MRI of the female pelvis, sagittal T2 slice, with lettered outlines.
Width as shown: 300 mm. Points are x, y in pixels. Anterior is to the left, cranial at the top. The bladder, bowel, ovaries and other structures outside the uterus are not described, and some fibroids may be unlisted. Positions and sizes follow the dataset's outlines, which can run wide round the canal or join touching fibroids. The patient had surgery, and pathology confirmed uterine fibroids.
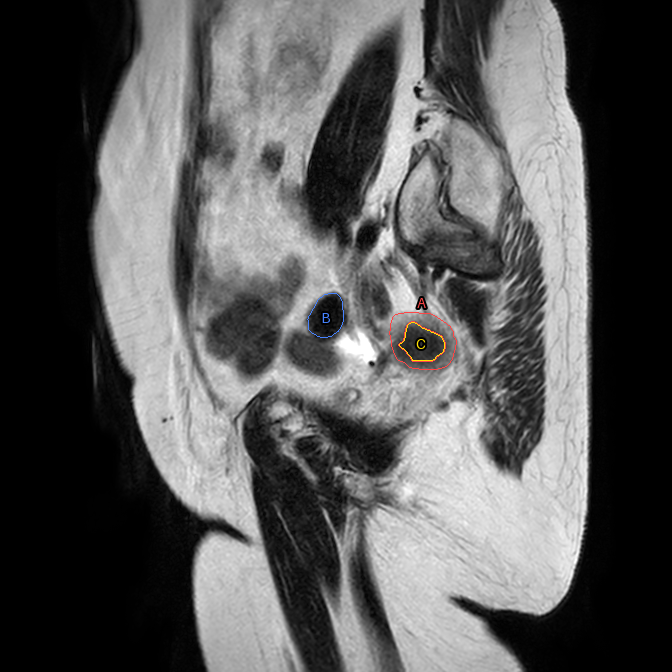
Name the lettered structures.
A: myometrium
B: myoma 1
C: myoma 2
The plane lies through the lateral part of the uterus. Two myomas are recorded on this image. Myoma 1 at (326, 318): 21 x 16 mm. Myoma 2 at (421, 344): 21 x 17 mm, intramural. Both are hypointense to the myometrium on T2. Myoma 1 is larger on neighboring slices.